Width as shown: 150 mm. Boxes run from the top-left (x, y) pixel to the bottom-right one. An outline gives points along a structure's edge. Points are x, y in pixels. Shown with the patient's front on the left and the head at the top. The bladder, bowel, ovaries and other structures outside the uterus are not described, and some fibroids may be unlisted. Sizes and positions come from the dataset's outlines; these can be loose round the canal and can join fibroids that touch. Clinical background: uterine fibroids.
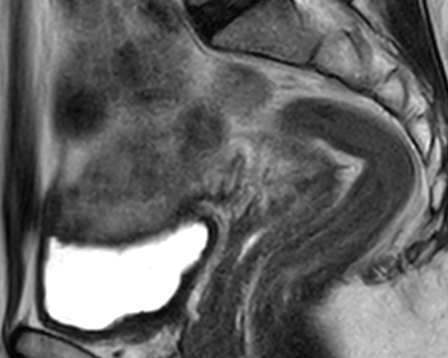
Pelvic MRI, sagittal T2-weighted image, magnified view.
This image runs through the lateral part of the uterus.
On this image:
- Whole uterus (part 1): box (67, 125) to (234, 238)
- Whole uterus (part 2): outline 328,167 335,168 334,179 328,188 316,198 290,214 243,234 240,232 239,216 255,198 304,174